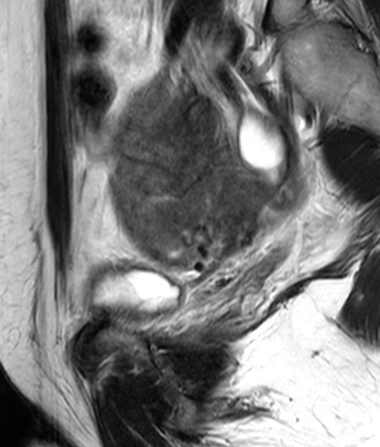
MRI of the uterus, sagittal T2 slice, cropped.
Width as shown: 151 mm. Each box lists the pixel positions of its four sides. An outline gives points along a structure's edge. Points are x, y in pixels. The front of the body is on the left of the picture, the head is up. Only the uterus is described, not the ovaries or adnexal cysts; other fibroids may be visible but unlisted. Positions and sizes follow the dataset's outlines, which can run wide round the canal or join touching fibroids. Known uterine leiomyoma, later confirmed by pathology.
This image runs through the lateral part of the uterus, away from the endometrium.
The uterus is seen at outline (169, 68) (208, 79) (288, 126) (299, 145) (304, 182) (302, 199) (287, 215) (209, 266) (181, 272) (153, 264) (126, 238) (114, 216) (108, 181) (125, 109) (142, 86).